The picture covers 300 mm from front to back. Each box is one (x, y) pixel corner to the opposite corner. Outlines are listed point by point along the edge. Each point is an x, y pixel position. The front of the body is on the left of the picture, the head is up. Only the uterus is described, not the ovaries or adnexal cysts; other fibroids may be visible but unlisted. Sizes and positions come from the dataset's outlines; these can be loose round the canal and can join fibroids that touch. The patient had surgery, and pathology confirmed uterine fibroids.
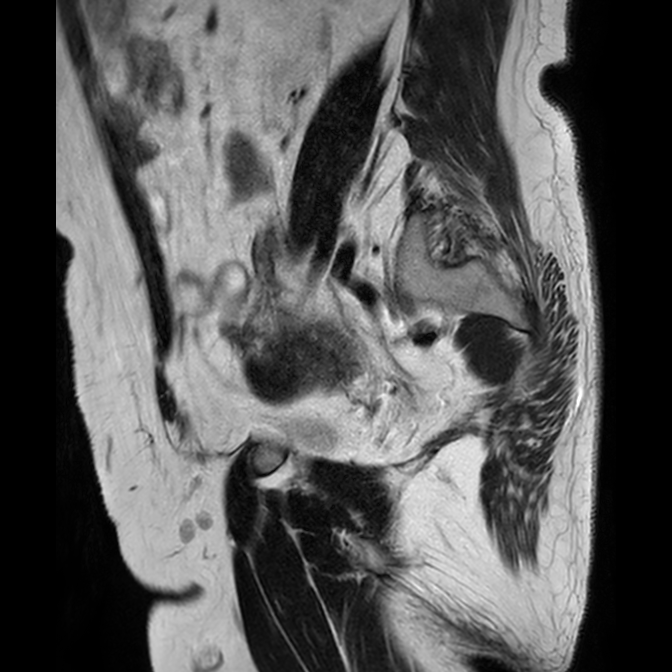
MRI of the pelvis, T2-weighted sagittal image.
The slice passes through the lateral part of the uterus, away from the endometrium. There is a 28 x 26 mm intramural/subserosal fibroid at (271, 374). It lies mostly within the myometrium and has a subserosal part.